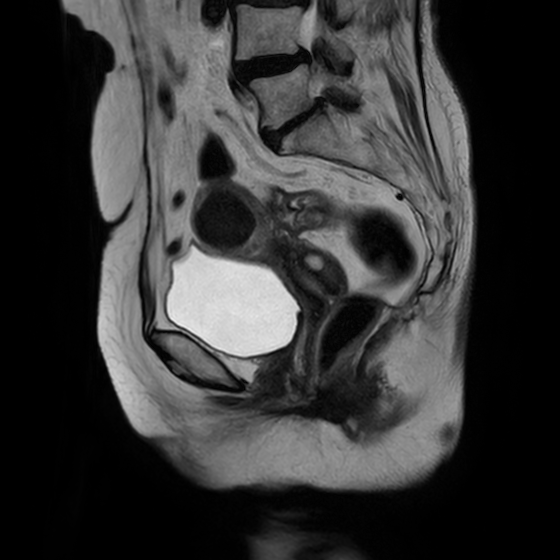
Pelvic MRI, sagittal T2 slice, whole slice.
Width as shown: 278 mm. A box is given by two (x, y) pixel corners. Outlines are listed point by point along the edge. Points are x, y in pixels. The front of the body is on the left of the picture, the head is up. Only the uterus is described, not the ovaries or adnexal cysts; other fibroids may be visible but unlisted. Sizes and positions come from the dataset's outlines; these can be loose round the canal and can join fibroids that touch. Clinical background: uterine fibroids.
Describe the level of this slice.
Level: through the cervix and its canal but beside the endometrium.
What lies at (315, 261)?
Nabothian cyst.
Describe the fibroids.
A 31 x 28 mm intramural myoma is seen. It is hypointense to the myometrium on T2.
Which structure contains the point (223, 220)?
Myoma.
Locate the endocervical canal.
Outline (295, 265) (310, 274) (328, 294) (333, 296) (330, 304) (327, 304) (318, 294) (301, 283) (296, 276).
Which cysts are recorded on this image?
There is a nabothian cyst of 10 mm.